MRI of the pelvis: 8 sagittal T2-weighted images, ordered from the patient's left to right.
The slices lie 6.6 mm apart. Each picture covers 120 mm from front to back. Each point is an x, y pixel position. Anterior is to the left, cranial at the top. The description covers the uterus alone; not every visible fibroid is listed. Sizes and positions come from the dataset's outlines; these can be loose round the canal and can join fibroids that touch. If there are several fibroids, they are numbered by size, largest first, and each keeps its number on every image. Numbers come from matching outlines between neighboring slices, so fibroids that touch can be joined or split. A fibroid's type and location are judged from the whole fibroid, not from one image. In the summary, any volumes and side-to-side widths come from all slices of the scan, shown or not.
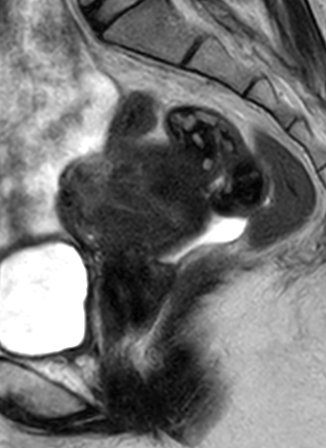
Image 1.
The plane lies through the myometrium beside the endometrial canal. There is a 41 x 38 mm fibroid.
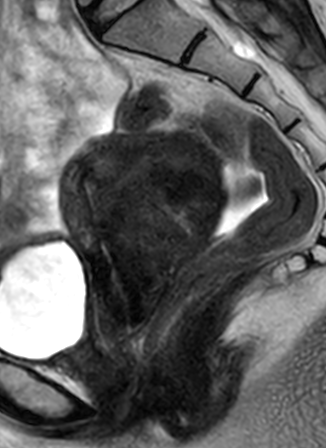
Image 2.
Level: through the uterine canal. A fibroid measures 54 x 44 mm.
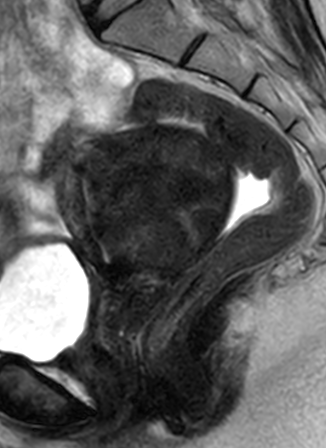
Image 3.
Level: through the uterine canal. There is a 54 x 49 mm fibroid.
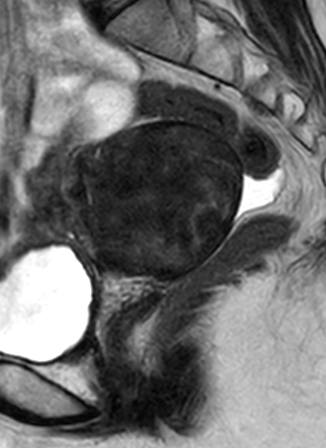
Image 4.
The slice passes through the uterine canal. A fibroid measures 62 x 56 mm.
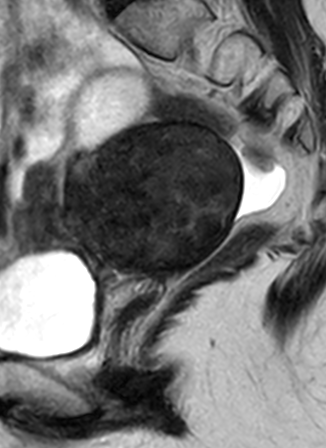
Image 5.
This image runs through the right lateral part of the uterus, away from the endometrium. A fibroid measures 60 x 57 mm.
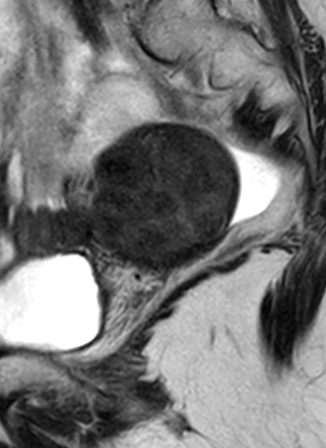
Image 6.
Level: through fibroid tissue at the edge of the uterus. A 57 x 54 mm fibroid is seen.
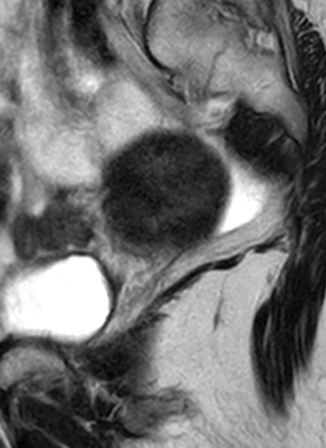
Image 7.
The slice passes through fibroid tissue at the edge of the uterus. A fibroid measures 48 x 47 mm.
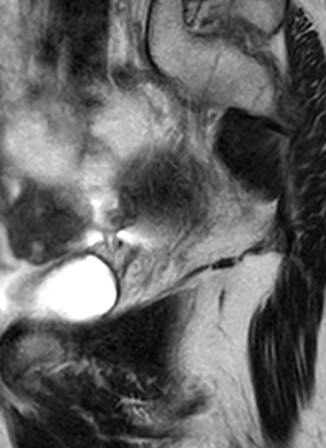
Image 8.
The plane lies through a fibroid, away from the endometrium. A 38 x 34 mm fibroid is seen.
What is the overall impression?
A single fibroid is recorded. The fibroid (image 4): 62 x 56 mm.